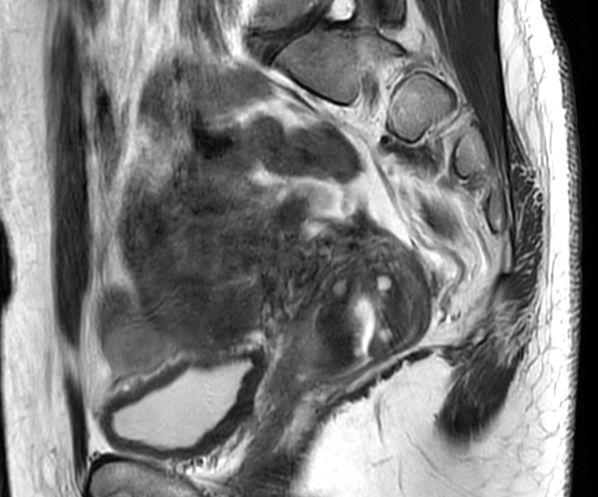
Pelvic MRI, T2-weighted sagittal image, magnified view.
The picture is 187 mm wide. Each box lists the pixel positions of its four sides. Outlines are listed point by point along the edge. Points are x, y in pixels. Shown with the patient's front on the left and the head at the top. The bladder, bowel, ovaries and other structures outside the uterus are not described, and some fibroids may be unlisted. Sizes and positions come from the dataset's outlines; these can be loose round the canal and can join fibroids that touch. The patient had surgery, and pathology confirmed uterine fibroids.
Findings: Level: through the endocervical canal, with the endometrium out of plane. A fibroid measures 42 x 34 mm. It is T2 isointense to the myometrium. There are nabothian cysts, up to 6 mm.
Impression: Uterine fibroid, 42 x 34 mm in this plane.